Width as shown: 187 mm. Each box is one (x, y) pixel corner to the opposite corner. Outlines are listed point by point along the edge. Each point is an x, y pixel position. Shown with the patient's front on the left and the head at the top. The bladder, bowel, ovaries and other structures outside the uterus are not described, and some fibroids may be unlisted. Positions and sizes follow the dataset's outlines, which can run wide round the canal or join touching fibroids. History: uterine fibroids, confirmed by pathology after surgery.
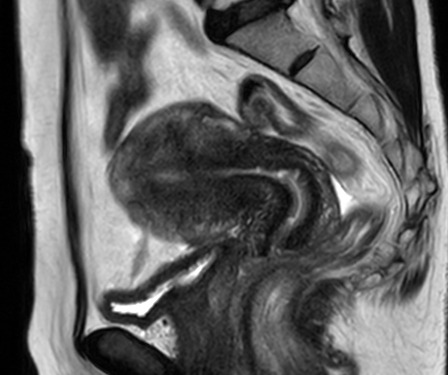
Pelvic MRI, sagittal T2 slice, magnified view.
The slice passes along the endocervical canal and up the endometrial canal. The uterus is anteverted. In this plane the uterus measures 9.8 x 5.9 cm. There are nabothian cysts, up to 3 mm.
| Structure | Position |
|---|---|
| uterus with any fibroids | box (108, 102) to (337, 255) |
| endometrial and endocervical canal | outline 254,168 257,172 261,169 267,172 294,170 295,179 303,183 308,193 308,205 305,216 289,231 281,251 270,251 272,236 289,216 292,208 292,195 289,187 286,183 263,174 232,173 224,175 212,173 227,169 |
| endometrium | box (155, 170) to (187, 180) |
| nabothian cyst 1 | box (288, 218) to (294, 222) |
| nabothian cyst 2 | box (279, 171) to (281, 176) |
| nabothian cyst 3 | box (256, 167) to (260, 170) |